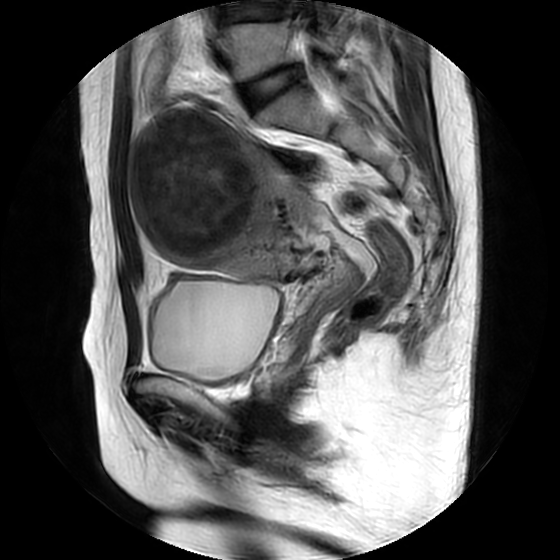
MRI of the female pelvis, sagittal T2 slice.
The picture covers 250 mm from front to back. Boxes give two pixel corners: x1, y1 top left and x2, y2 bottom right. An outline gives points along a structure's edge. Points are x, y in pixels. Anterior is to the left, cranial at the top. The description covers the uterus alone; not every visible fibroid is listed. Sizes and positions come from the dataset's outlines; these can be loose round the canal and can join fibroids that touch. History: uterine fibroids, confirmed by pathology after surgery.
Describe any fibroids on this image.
There is a 6.7 x 5.4 cm intramural/subserosal leiomyoma. It lies mostly within the myometrium and has a subserosal part. It is T2 hypointense to the myometrium.
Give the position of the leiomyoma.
Box x1=139 y1=108 x2=259 y2=256.
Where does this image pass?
This image runs through the lateral part of the uterus, away from the endometrium.